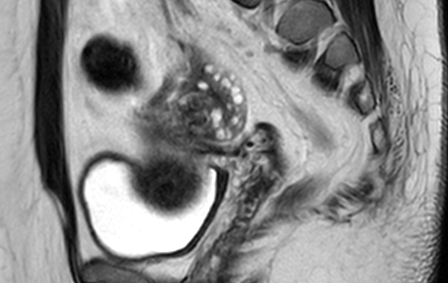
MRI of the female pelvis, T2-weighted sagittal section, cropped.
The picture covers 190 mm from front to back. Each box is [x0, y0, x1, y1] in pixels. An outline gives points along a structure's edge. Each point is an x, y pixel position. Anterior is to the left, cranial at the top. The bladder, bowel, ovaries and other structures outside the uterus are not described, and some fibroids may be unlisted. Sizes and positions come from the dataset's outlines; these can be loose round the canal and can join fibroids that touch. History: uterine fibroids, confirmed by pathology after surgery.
The plane lies through a fibroid, away from the endometrium. A leiomyoma at (165, 181) measures 28 x 25 mm. It is larger on neighboring slices.